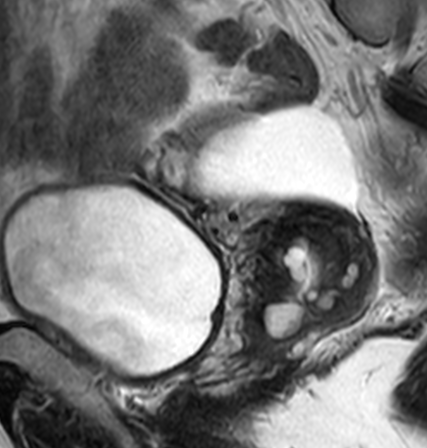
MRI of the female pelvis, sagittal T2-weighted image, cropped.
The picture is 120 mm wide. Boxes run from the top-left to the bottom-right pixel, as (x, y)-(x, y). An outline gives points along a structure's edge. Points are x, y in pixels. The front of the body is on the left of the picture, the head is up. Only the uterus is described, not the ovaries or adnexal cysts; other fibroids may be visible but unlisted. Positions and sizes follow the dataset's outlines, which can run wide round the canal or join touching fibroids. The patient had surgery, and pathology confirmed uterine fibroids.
Level: through the cervix. At least five nabothian cysts are seen, the largest 1.2 cm.
The cervix is seen at outline (291, 200) (340, 207) (357, 224) (366, 245) (362, 290) (336, 316) (279, 338) (250, 336) (248, 264) (266, 221).
The endocervical canal occupies outline (300, 238) (307, 241) (321, 264) (316, 288) (300, 300) (288, 302) (283, 290) (295, 279) (304, 279) (307, 273) (304, 264) (307, 252) (302, 247) (293, 247) (293, 241).
Nabothian cyst 1 is seen at outline (288, 304) (295, 304) (302, 309) (298, 328) (279, 338) (269, 335) (266, 331) (264, 319) (267, 305).
Nabothian cyst 2 is seen at box (282, 248)-(306, 278).
Nabothian cyst 3 occupies box (319, 289)-(340, 307).
Nabothian cyst 4 lies at box (343, 264)-(356, 285).
Nabothian cyst 5 lies at box (308, 289)-(316, 299).